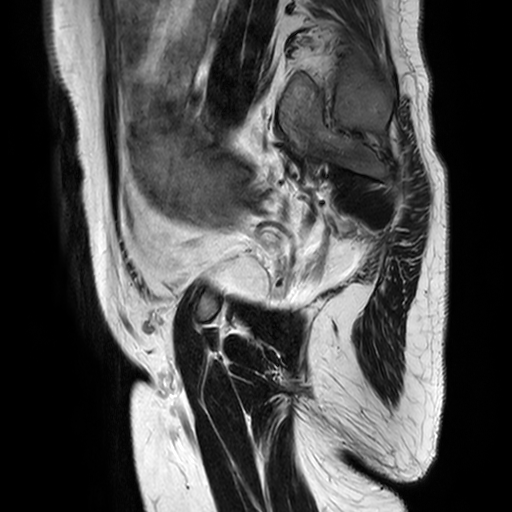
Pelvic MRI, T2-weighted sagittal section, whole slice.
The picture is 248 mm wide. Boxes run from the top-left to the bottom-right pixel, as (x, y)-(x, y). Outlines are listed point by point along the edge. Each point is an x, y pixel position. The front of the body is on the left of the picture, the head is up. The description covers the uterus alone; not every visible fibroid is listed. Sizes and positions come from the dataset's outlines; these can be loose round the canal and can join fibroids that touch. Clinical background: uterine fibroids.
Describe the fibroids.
A 4.5 x 3.3 cm fibroid is seen. This slice cuts it off-center.
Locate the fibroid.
Box (140, 133)-(230, 206).
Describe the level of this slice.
The slice passes through the lateral part of the uterus.